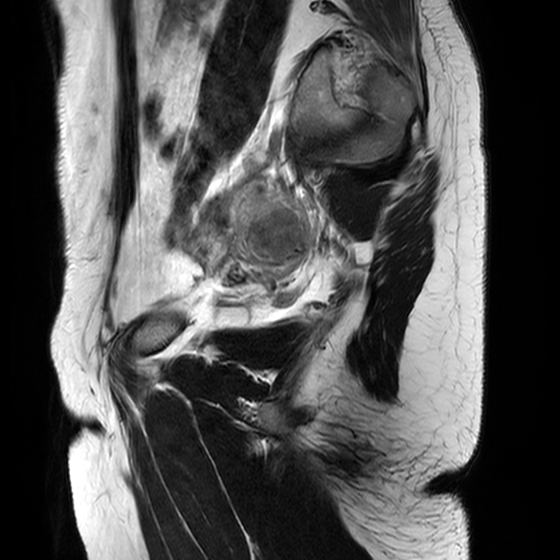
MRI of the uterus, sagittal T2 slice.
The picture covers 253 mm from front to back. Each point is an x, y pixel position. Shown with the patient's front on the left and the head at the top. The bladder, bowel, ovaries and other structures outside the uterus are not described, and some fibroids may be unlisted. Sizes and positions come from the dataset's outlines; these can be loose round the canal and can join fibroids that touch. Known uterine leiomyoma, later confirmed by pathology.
Findings: The slice passes through the lateral part of the uterus. A 26 x 22 mm intramural fibroid is seen. It is T2 hypointense to the myometrium.
On this image:
- Myometrium: (219, 242)
- Fibroid: (272, 238)
Impression: Intramural uterine fibroid, 26 x 22 mm in this plane.